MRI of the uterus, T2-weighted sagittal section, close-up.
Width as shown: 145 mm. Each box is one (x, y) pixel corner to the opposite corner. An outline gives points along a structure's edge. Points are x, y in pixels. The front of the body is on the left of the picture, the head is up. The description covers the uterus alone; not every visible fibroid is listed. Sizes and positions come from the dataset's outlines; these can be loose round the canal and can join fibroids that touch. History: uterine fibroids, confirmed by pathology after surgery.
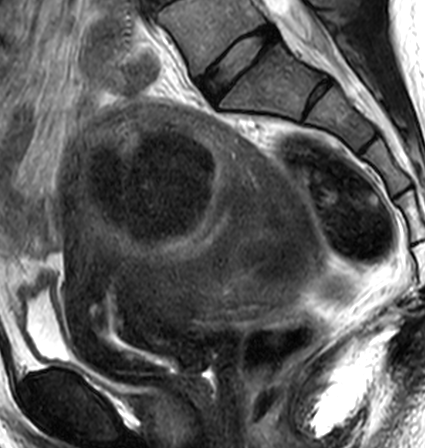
The plane lies along the endocervical canal and up the endometrial canal. Retroverted uterus. Two myomas are recorded on this image. Myoma 1: 51 x 43 mm, intramural, in the anterior body. Myoma 2: 26 x 15 mm, at the posterior fundus, T2 hypointense to the myometrium. Myoma 1 lies 5 mm from the endometrium. A 2 mm nabothian cyst is seen.
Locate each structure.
Whole uterus: box (60, 105) to (324, 375).
The endometrial and endocervical canal lies at outline 110,291 114,300 112,324 115,335 124,344 136,351 172,361 176,368 175,372 173,368 169,369 159,359 154,362 148,361 144,355 117,345 110,338 108,325.
The endometrium is seen at outline 229,210 226,220 213,239 209,243 189,253 203,243 215,232 222,219.
Myoma 1: box (71, 128) to (218, 253).
Myoma 2 occupies box (233, 240) to (308, 283).
The nabothian cyst occupies box (155, 361) to (161, 364).